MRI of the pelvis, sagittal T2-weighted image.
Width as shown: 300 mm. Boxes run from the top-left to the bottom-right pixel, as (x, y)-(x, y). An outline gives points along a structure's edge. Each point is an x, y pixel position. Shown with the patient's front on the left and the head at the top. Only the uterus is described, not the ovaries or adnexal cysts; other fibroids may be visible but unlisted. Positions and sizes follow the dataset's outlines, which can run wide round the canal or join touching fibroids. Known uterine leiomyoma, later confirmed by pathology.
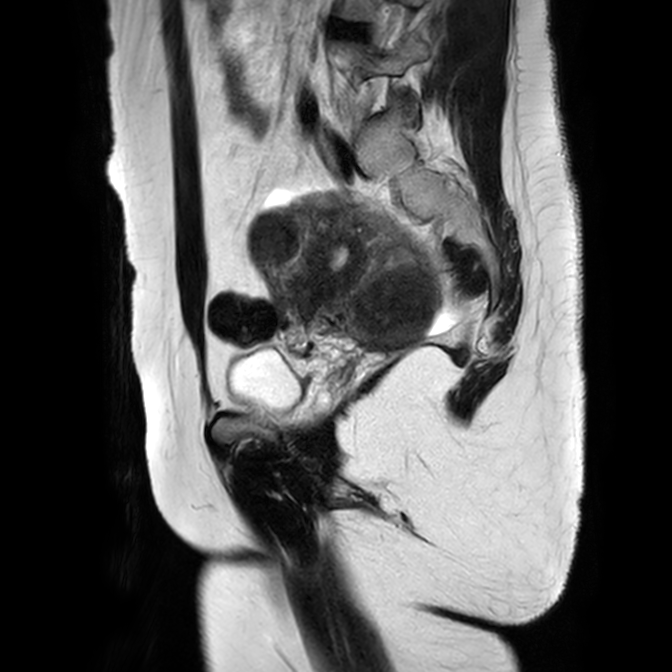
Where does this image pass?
The slice passes through the endometrial canal.
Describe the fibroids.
This slice shows at least two myomas. Myoma 1 at (403, 298): 39 x 30 mm, in the posterior body. Myoma 2 at (274, 238): 25 x 23 mm, intramural/subserosal, in the anterior body. Both are hypointense to the myometrium on T2. This slice cuts myoma 1 off-center.
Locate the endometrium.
Box (332, 247)-(347, 271).